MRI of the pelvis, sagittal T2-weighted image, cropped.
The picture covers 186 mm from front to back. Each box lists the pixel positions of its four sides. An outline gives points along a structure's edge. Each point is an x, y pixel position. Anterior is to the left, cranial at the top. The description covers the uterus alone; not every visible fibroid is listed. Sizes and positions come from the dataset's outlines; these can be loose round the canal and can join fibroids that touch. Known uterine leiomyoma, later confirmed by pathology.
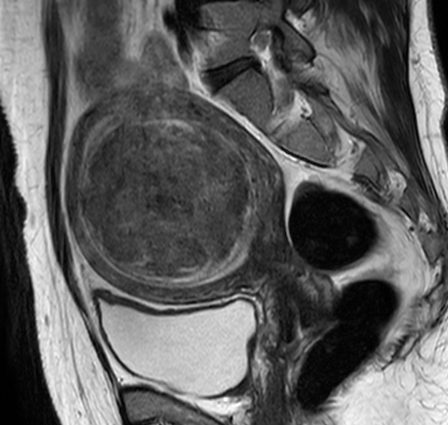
The plane lies through the cervix and its canal but beside the endometrium. There is an 82 x 71 mm myoma. It is T2 isointense to the myometrium.
Whole uterus: outline (143, 82) (202, 98) (250, 133) (279, 166) (286, 243) (321, 279) (328, 296) (323, 326) (285, 345) (272, 334) (257, 293) (186, 301) (139, 297) (113, 286) (82, 254) (67, 194) (74, 129) (96, 102).
Endocervical canal: outline (290, 300) (292, 300) (297, 306) (299, 326) (303, 332) (301, 337) (299, 338) (296, 338) (294, 331) (296, 313) (289, 305).
The myoma occupies outline (180, 117) (216, 132) (241, 157) (252, 181) (254, 226) (238, 265) (205, 282) (165, 286) (139, 280) (103, 257) (78, 212) (80, 176) (90, 138) (106, 122).